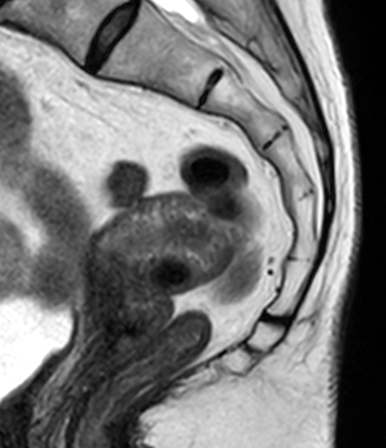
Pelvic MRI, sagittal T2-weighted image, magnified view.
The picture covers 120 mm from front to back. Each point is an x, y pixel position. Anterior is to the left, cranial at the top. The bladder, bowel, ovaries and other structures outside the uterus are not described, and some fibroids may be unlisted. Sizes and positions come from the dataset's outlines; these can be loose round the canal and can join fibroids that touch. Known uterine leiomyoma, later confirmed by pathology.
The plane lies through the myometrium beside the endometrial canal. There is a 1.3 x 0.9 cm intramural myoma at (166, 273). It is T2 hypointense to the myometrium.